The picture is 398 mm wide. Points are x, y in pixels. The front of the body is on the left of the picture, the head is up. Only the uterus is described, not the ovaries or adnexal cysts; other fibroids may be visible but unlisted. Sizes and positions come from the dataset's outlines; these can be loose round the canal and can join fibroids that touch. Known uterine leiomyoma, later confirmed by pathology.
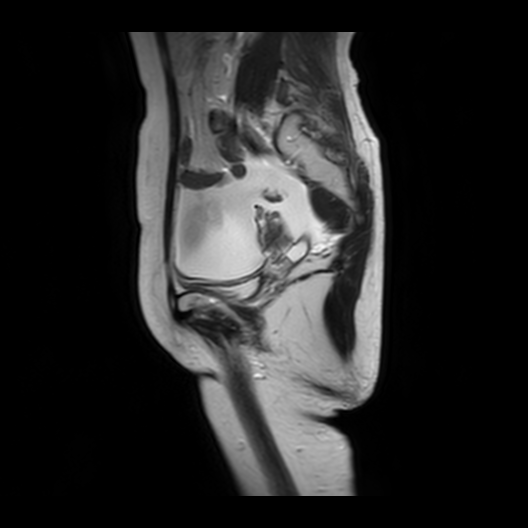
MRI of the pelvis, T2-weighted sagittal image, full field of view.
The plane lies through fibroid tissue at the edge of the uterus. There is a 2.2 x 1.9 cm fibroid at (273, 236).